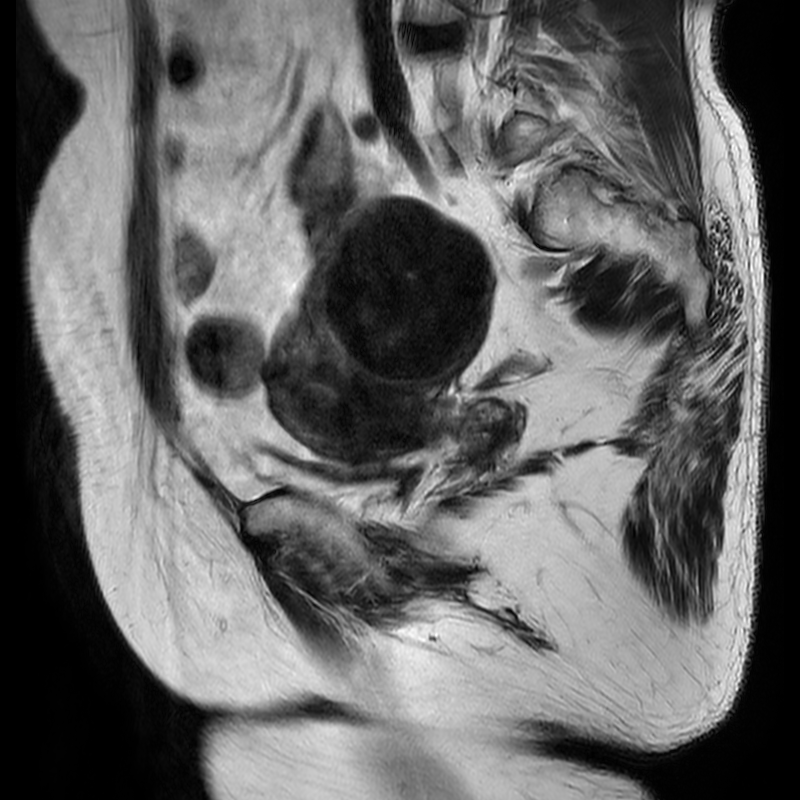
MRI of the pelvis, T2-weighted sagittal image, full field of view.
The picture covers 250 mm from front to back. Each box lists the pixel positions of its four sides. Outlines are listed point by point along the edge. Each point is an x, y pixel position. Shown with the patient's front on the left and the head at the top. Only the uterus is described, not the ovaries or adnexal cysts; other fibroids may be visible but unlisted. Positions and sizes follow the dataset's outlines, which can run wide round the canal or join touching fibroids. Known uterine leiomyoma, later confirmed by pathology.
Findings: The slice passes through the myometrium, at the margin of the endometrial canal. An intramural/subserosal fibroid in the posterior body measures 5.7 x 5.3 cm. It lies mostly within the myometrium and has a subserosal part. It is hypointense to the myometrium on T2.
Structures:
- Uterus with any fibroids: outline (370, 198) (423, 203) (466, 229) (488, 256) (494, 297) (488, 333) (471, 366) (433, 392) (436, 401) (505, 402) (518, 434) (484, 474) (470, 473) (444, 432) (428, 448) (378, 462) (333, 456) (295, 435) (271, 406) (261, 371) (273, 334) (340, 222)
- Endometrial canal: outline (309, 383) (317, 383) (325, 385) (336, 392) (338, 394) (338, 396) (332, 397) (319, 388) (306, 387)
- Fibroid: outline (393, 200) (408, 200) (464, 230) (488, 264) (482, 312) (467, 346) (420, 380) (393, 380) (354, 358) (327, 315) (326, 273) (341, 239) (360, 215)
Impression: Intramural/subserosal uterine fibroid, 5.7 x 5.3 cm in this plane.